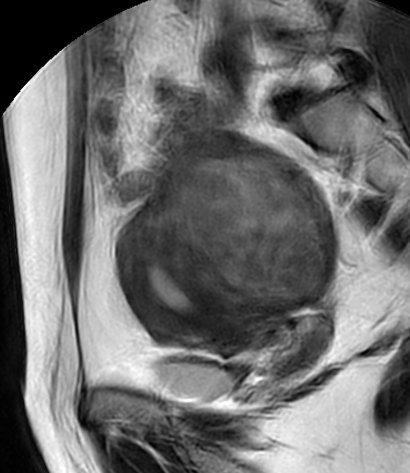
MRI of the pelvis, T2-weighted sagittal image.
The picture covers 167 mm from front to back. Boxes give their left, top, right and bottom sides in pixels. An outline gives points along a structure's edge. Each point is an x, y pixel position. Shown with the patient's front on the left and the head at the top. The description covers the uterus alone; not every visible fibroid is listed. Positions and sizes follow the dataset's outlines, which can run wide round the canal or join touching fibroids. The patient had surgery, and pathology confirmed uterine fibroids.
This image runs through the endometrial canal. There is a 72 x 48 mm intramural fibroid in the posterior body. It reaches the serosa. It lies 15 mm from the endometrium. It is of intermediate signal on T2.
Uterus with any fibroids: box left=113, top=133, right=336, bottom=352.
The endometrium occupies outline (151, 268) (162, 271) (185, 296) (191, 307) (185, 311) (171, 307) (152, 284) (150, 280).
The fibroid is seen at box left=174, top=158, right=325, bottom=297.